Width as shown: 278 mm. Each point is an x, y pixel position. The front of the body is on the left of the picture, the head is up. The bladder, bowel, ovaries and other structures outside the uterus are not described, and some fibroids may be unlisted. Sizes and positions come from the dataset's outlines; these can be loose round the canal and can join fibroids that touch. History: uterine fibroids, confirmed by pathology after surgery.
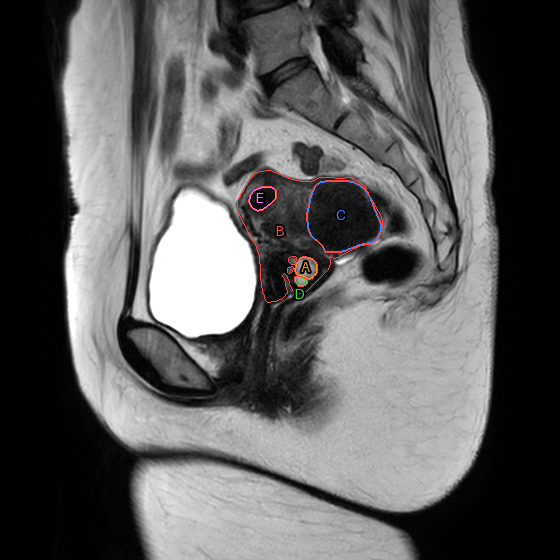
MRI of the uterus, T2-weighted sagittal image, with lettered outlines.
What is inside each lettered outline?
A: nabothian cyst
B: myometrium and cervical stroma
C: fibroid 1
D: nabothian cyst
E: fibroid 2
The plane lies through the cervix and its canal but beside the endometrium. Two fibroids are recorded on this image. Fibroid 1 at (341, 215): 4.0 x 3.7 cm. Fibroid 2 at (260, 198): 1.5 x 1.1 cm. Both are hypointense to the myometrium on T2. At least four nabothian cysts are seen, the largest 1.2 cm.